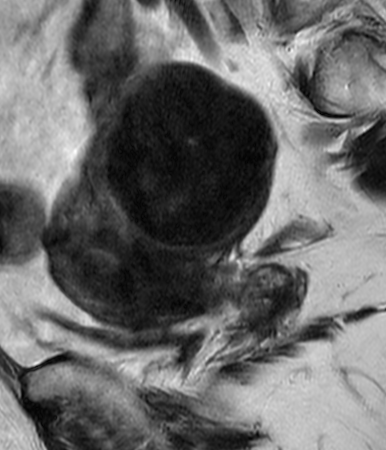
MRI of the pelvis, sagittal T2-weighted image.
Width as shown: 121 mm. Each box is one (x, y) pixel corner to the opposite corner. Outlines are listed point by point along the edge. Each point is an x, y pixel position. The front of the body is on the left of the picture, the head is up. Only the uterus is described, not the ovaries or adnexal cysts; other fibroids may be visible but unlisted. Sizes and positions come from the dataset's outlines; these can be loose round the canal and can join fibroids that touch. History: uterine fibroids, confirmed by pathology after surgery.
Findings: This image runs through the edge of the endometrial canal. A 57 x 53 mm intramural/subserosal leiomyoma is seen in the posterior uterine body. It lies mostly within the myometrium and has a subserosal part. On T2 it is hypointense relative to the myometrium.
Impression: Intramural/subserosal uterine leiomyoma, 57 x 53 mm in this plane.